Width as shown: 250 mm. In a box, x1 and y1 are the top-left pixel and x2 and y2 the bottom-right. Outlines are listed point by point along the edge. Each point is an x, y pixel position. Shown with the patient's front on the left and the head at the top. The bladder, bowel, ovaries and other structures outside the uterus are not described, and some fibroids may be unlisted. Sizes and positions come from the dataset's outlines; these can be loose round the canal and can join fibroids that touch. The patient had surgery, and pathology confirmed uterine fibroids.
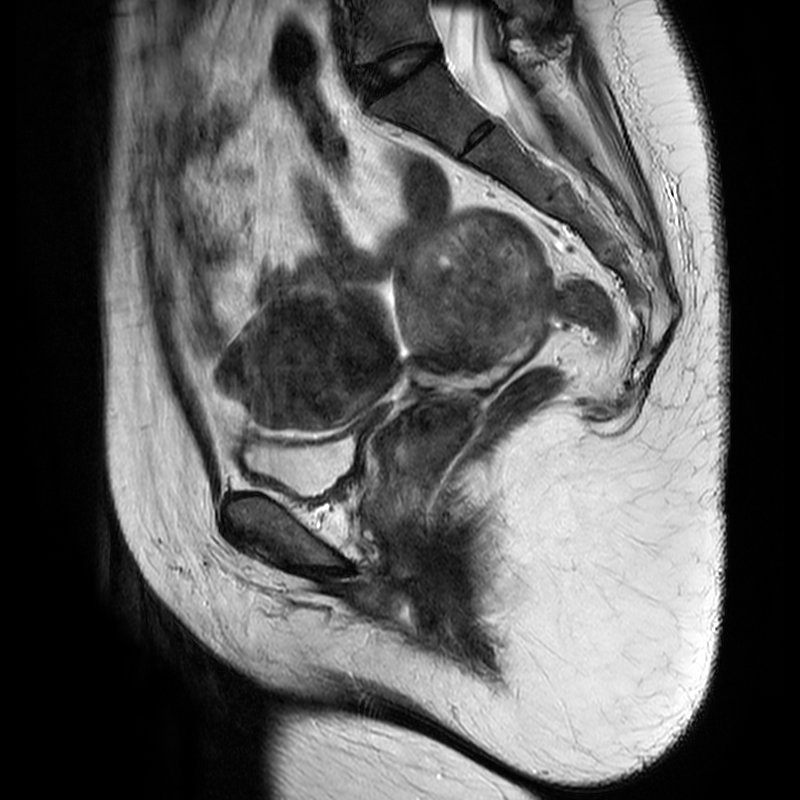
MRI of the uterus, sagittal T2-weighted image, full field of view.
The slice passes through the lateral part of the uterus, away from the endometrium. A subserosal fibroid measures 62 x 47 mm. On T2 it is hypointense relative to the myometrium.
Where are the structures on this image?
Whole uterus (part 1): outline 474,209 516,217 542,248 549,317 537,341 484,373 407,353 392,390 331,429 272,429 213,393 214,366 266,298 327,290 381,294 397,339 392,272 404,247.
The whole uterus (part 2) is seen at outline 436,400 455,400 466,407 471,432 463,446 433,476 383,475 372,449 375,435 411,406.
The fibroid lies at outline 327,290 381,294 387,303 404,354 390,392 343,426 315,431 272,429 213,393 214,366 266,298.